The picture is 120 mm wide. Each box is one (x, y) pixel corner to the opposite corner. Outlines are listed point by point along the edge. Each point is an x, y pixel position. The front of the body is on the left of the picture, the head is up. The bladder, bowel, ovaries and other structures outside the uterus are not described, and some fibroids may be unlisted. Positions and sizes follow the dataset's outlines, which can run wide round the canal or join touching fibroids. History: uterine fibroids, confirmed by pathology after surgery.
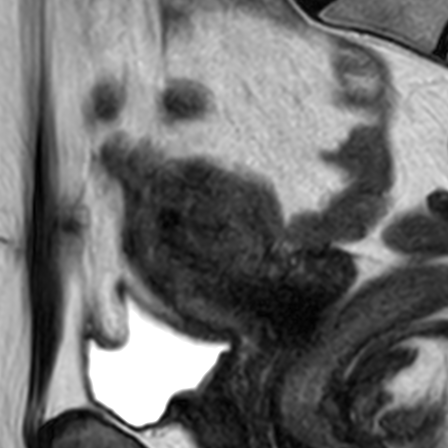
MRI of the female pelvis, sagittal T2-weighted image, close-up.
The plane lies through the edge of the endometrial canal. Two fibroids are recorded on this image. Fibroid 1: 8 x 6 mm, intramural/subserosal, at the anterior fundus. Fibroid 2: 7 x 5 mm, intramural.
[{"name": "uterus", "at": "box (120, 157) to (353, 347)"}, {"name": "endometrium (part 1)", "at": "outline 189,200 193,200 186,215 184,213 184,210 186,208 186,204"}, {"name": "endometrium (part 2)", "at": "outline 187,234 189,234 193,237 193,239 200,247 200,249 197,247 193,241 187,239"}, {"name": "fibroid 1", "at": "box (120, 226) to (140, 256)"}, {"name": "fibroid 2", "at": "box (157, 206) to (179, 227)"}]